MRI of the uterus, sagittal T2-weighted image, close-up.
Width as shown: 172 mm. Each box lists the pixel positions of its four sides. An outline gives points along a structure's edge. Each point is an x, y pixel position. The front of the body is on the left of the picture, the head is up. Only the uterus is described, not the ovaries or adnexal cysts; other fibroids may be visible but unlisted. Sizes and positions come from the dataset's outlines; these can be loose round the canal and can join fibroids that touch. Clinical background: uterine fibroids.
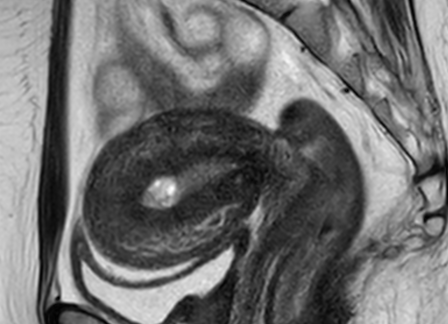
The plane lies through the endometrial canal. Endometrial thickness is about 10 mm here.
Uterus: box left=84, top=112, right=275, bottom=266.
The endometrial canal occupies outline (230, 161) (239, 162) (209, 178) (165, 209) (153, 207) (140, 200) (142, 192) (153, 183) (199, 163).